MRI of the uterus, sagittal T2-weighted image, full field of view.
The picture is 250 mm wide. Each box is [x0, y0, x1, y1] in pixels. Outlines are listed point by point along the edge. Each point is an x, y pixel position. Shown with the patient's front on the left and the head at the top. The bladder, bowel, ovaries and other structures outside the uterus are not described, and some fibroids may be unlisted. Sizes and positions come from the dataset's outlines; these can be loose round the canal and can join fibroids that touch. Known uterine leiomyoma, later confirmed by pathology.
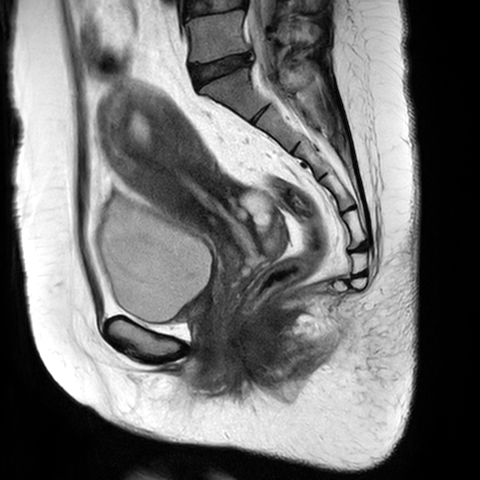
Level: through the endometrial and endocervical canals. The uterus lies anteverted. There are nabothian cysts, up to 2.4 cm.
[{"name": "uterus with any fibroids", "at": "outline 122,79 141,80 169,96 226,176 273,199 288,233 288,243 279,257 259,264 235,286 213,283 215,244 200,230 176,221 135,192 112,169 97,129 97,106 104,93"}, {"name": "endometrial and endocervical canal", "at": "outline 186,176 211,196 230,216 246,229 249,238 258,253 266,257 266,263 259,264 254,267 253,258 244,251 241,243 235,236 230,226 229,220 212,211 200,201 197,194 185,181 183,177"}, {"name": "endometrial canal", "at": "box [130, 110, 151, 143]"}, {"name": "nabothian cyst 1", "at": "box [240, 191, 273, 231]"}, {"name": "nabothian cyst 2", "at": "box [236, 208, 246, 220]"}, {"name": "nabothian cyst 3", "at": "box [264, 240, 274, 250]"}, {"name": "nabothian cyst 4", "at": "box [229, 197, 237, 206]"}, {"name": "nabothian cyst 5", "at": "box [241, 268, 249, 275]"}, {"name": "nabothian cyst 6", "at": "box [245, 257, 252, 265]"}, {"name": "nabothian cyst 7", "at": "box [231, 282, 237, 286]"}, {"name": "nabothian cyst 8", "at": "box [209, 217, 214, 222]"}]